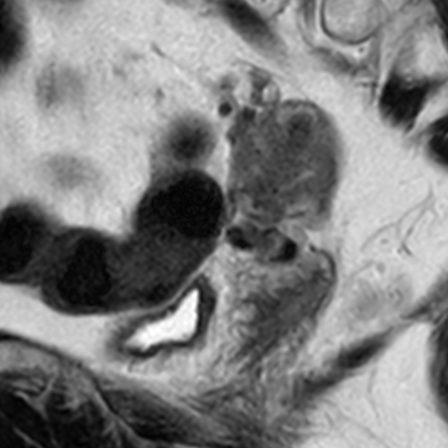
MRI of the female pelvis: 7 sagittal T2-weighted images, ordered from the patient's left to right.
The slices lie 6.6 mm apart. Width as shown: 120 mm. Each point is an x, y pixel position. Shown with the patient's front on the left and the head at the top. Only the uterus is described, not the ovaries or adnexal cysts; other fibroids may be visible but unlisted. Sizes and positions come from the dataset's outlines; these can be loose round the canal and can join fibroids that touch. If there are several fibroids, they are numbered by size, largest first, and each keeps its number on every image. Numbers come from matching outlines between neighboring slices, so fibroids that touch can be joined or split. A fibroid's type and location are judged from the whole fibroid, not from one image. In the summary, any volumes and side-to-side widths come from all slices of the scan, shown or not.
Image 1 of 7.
This image runs through the left lateral part of the uterus, away from the endometrium.
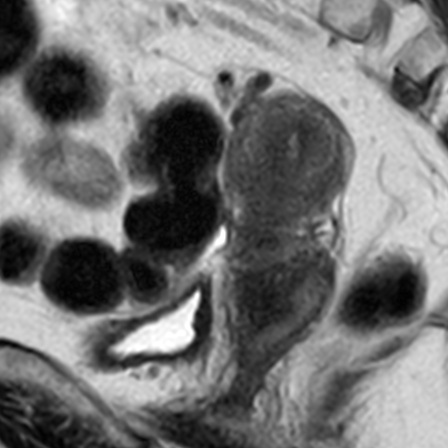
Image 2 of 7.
This image runs through the edge of the endometrial canal.
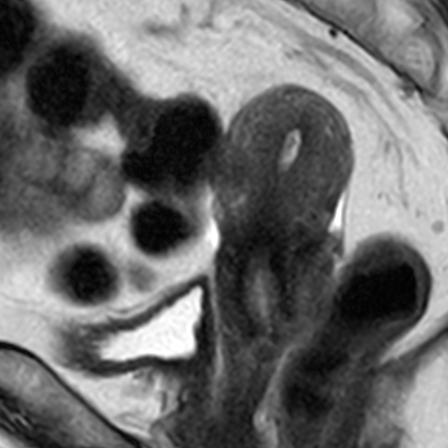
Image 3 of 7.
The plane lies through the endocervical canal and the edge of the endometrial canal. There is a 16 x 11 mm fibroid at (232, 169).
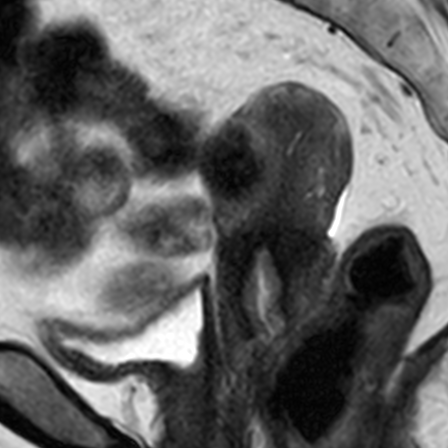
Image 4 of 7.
The slice passes through the endocervical canal and the edge of the endometrial canal. An intramural/subserosal fibroid at (234, 160) measures 22 x 17 mm.
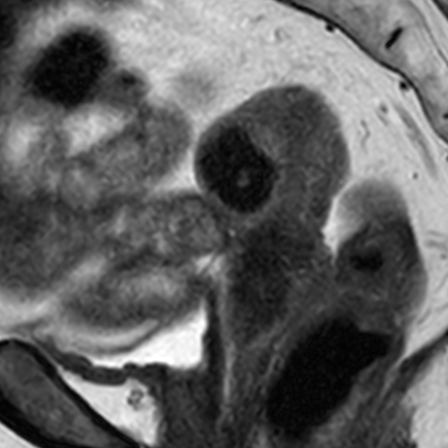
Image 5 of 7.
The slice passes through the myometrium, with the endometrium out of plane. An intramural/subserosal fibroid at (237, 169) measures 24 x 20 mm. On T2 it is hypointense relative to the myometrium.
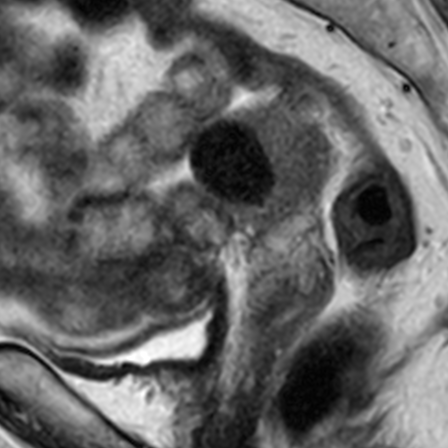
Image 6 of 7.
The plane lies through the right lateral part of the uterus. There is a 26 x 20 mm intramural/subserosal fibroid at (228, 160). It is hypointense to the myometrium on T2.
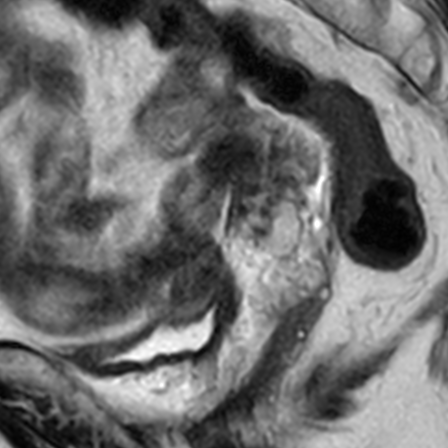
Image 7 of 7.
The plane lies through the right lateral part of the uterus. There is an 18 x 13 mm intramural/subserosal fibroid at (230, 156). On T2 it is hypointense relative to the myometrium.
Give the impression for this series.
- A single fibroid is recorded.
- The fibroid (image 6): 26 x 20 mm, intramural/subserosal, T2 hypointense to the myometrium.
- Pathology after surgery confirmed uterine fibroids.